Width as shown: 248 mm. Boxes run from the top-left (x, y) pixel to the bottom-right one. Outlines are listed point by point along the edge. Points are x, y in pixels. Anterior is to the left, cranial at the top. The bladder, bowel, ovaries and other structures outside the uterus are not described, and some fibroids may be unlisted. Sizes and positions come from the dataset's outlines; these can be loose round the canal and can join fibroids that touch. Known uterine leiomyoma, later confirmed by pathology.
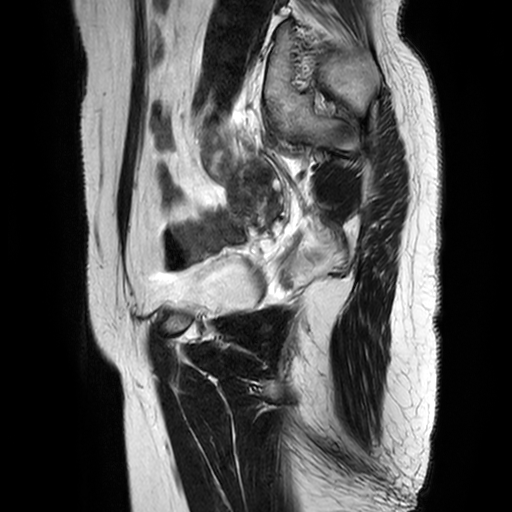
MRI of the uterus, T2-weighted sagittal section, full field of view.
Level: through the lateral part of the uterus, away from the endometrium.
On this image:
- Uterus: box (227, 157) to (282, 233)